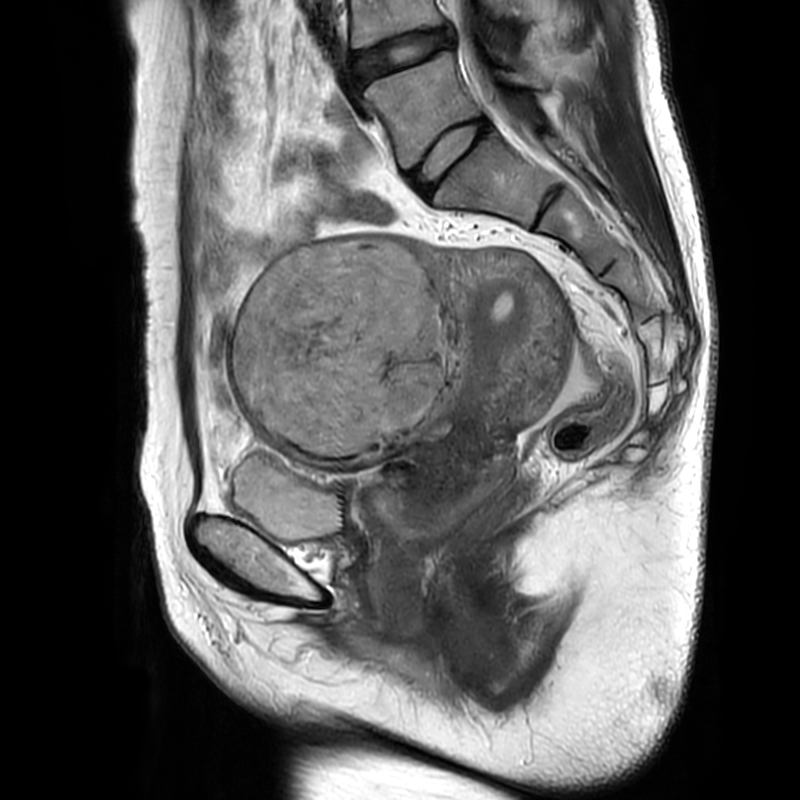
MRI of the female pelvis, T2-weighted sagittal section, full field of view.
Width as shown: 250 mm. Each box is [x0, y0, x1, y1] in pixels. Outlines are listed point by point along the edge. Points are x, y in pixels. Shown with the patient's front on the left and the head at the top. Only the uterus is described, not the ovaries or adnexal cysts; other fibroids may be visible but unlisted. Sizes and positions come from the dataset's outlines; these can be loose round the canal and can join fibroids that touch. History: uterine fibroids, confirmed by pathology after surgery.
The plane lies through the endometrial canal. An intramural/subserosal leiomyoma in the anterior uterine body measures 72 x 67 mm. It lies 15 mm from the endometrium. It is of intermediate signal on T2.
[{"name": "uterus", "at": "outline 360,233 445,248 525,249 560,293 569,321 566,380 515,439 513,474 428,558 409,552 385,512 385,501 411,471 409,451 347,469 292,461 251,428 229,376 245,290 296,244"}, {"name": "endometrium", "at": "box [492, 292, 512, 322]"}, {"name": "leiomyoma", "at": "outline 353,240 393,242 417,262 441,303 447,362 440,390 416,425 358,455 321,458 280,441 249,409 233,345 249,297 269,270 303,247"}]